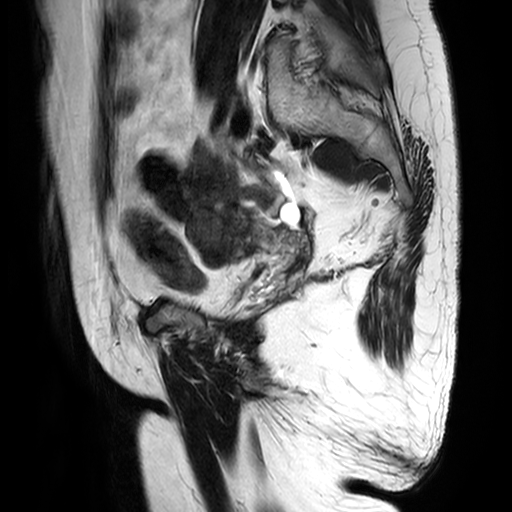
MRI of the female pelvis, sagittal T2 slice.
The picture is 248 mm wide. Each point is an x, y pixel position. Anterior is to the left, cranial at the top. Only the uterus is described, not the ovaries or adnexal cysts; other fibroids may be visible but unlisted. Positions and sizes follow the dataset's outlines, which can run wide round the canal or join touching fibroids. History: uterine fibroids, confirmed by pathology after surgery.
The slice passes through the lateral part of the uterus. An intramural/subserosal myoma measures 1.2 x 0.9 cm. It is hypointense to the myometrium on T2.
The myometrium lies at (204, 227).
The myoma is seen at (213, 258).